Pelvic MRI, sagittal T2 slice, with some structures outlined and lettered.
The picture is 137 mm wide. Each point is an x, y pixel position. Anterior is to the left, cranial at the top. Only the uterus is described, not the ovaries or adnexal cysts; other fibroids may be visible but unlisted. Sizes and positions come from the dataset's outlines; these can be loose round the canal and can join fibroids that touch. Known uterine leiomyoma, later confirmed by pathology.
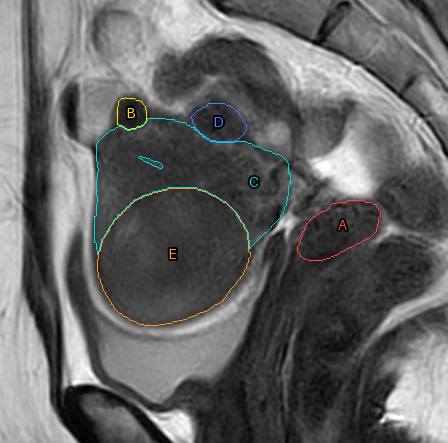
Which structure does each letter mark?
A: myometrium
B: fibroid 3
C: myometrium
D: fibroid 2
E: fibroid 1
Level: through the edge of the endometrial canal. Three fibroids are recorded on this image. Fibroid 1 at (171, 255): 48 x 40 mm, in the anterior uterine body, T2 isointense to the myometrium. Fibroid 2 at (220, 122): 18 x 12 mm, in the posterior uterine body. Fibroid 3 at (132, 113): 11 x 10 mm, subserosal, off the fundus, T2 hypointense to the myometrium.